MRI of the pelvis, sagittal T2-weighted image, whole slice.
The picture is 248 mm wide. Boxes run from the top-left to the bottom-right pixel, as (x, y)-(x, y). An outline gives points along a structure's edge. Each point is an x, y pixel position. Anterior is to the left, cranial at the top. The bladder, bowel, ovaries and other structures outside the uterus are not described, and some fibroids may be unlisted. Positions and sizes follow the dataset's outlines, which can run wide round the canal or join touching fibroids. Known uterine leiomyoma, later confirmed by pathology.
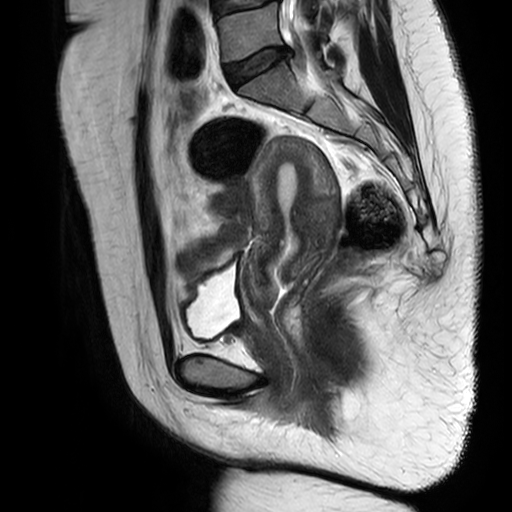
Findings: The slice passes through the endometrial and endocervical canals. A myoma in the posterior body just above the isthmus at (317, 217) measures 25 x 23 mm. It is T2 isointense to the myometrium.
Impression: Uterine myoma, 25 x 23 mm in this plane.